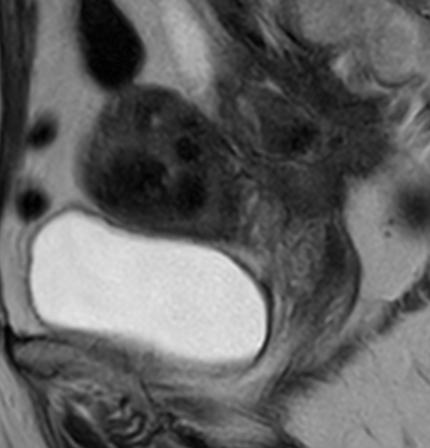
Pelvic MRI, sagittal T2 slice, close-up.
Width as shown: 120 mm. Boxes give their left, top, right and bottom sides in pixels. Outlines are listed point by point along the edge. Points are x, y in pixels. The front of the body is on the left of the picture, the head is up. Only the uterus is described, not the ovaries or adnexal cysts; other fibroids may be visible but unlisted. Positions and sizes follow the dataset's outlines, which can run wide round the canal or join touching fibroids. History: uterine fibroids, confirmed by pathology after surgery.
The slice passes through the lateral part of the uterus, away from the endometrium. Five fibroids are recorded on this image. Fibroid 1 at (130, 182): 23 x 19 mm, intramural, T2 hypointense to the myometrium. Fibroid 2 at (155, 114): 14 x 13 mm, intramural. Fibroid 3 at (189, 194): 14 x 9 mm, T2 hypointense to the myometrium. Fibroid 4 at (187, 152): 8 x 7 mm, intramural. Fibroid 5 at (191, 125): 7 x 5 mm.